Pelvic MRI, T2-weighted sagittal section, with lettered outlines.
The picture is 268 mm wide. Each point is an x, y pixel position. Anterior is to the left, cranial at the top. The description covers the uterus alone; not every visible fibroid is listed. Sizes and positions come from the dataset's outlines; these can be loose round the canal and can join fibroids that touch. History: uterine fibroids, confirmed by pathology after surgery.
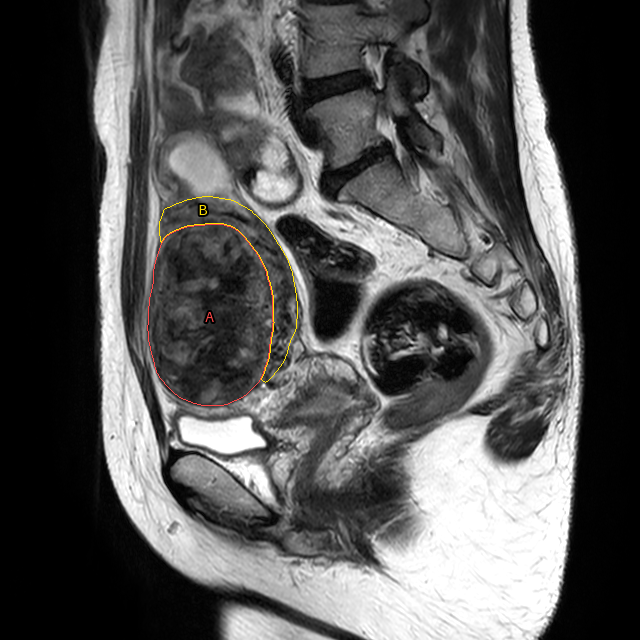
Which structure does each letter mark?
A: myoma
B: myometrium
The slice passes through the lateral part of the uterus. A 77 x 55 mm myoma is seen. It has heterogeneous T2 signal.